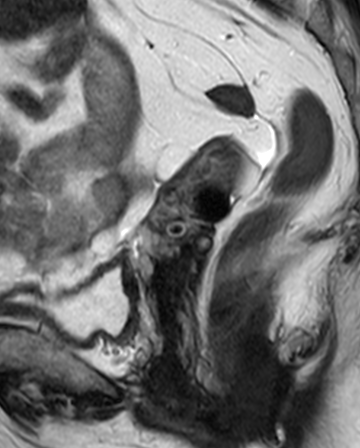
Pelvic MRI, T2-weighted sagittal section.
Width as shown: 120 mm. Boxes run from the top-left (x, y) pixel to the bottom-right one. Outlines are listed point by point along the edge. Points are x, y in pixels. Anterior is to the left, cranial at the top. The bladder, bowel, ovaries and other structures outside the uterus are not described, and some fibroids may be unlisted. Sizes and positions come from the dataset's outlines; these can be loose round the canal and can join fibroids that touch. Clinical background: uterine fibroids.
Level: through the lateral part of the uterus. A 13 x 12 mm intramural/subserosal fibroid is seen at (211, 202). It lies mostly within the myometrium and has a subserosal part. It is hypointense to the myometrium on T2.